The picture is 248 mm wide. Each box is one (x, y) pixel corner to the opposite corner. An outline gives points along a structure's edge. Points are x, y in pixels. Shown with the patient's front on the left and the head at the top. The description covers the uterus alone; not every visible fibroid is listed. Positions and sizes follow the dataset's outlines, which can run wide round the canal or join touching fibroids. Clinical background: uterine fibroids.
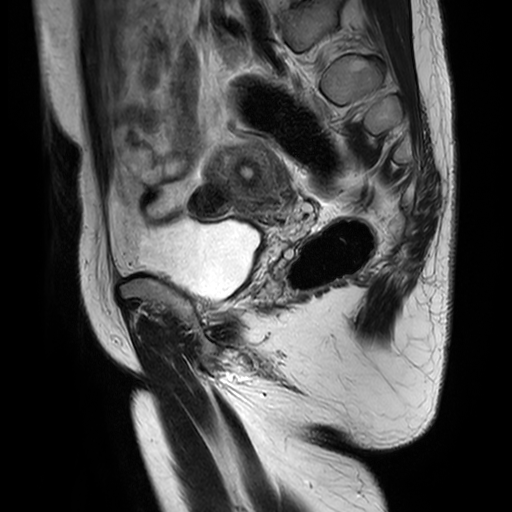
MRI of the female pelvis, sagittal T2-weighted image.
The slice passes through the myometrium, at the margin of the endometrial canal. A subserosal myoma off the anterior fundus measures 22 x 17 mm. It is hypointense to the myometrium on T2.
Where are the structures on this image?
The uterus lies at outline 254,139 272,149 291,174 296,195 290,208 263,221 231,204 212,216 190,212 187,201 207,180 203,164 210,153 218,146.
The endometrium lies at box (241, 166) to (252, 180).
The myoma is seen at outline 207,182 218,182 229,193 229,205 220,214 212,216 199,215 190,212 186,207 187,201 193,191.